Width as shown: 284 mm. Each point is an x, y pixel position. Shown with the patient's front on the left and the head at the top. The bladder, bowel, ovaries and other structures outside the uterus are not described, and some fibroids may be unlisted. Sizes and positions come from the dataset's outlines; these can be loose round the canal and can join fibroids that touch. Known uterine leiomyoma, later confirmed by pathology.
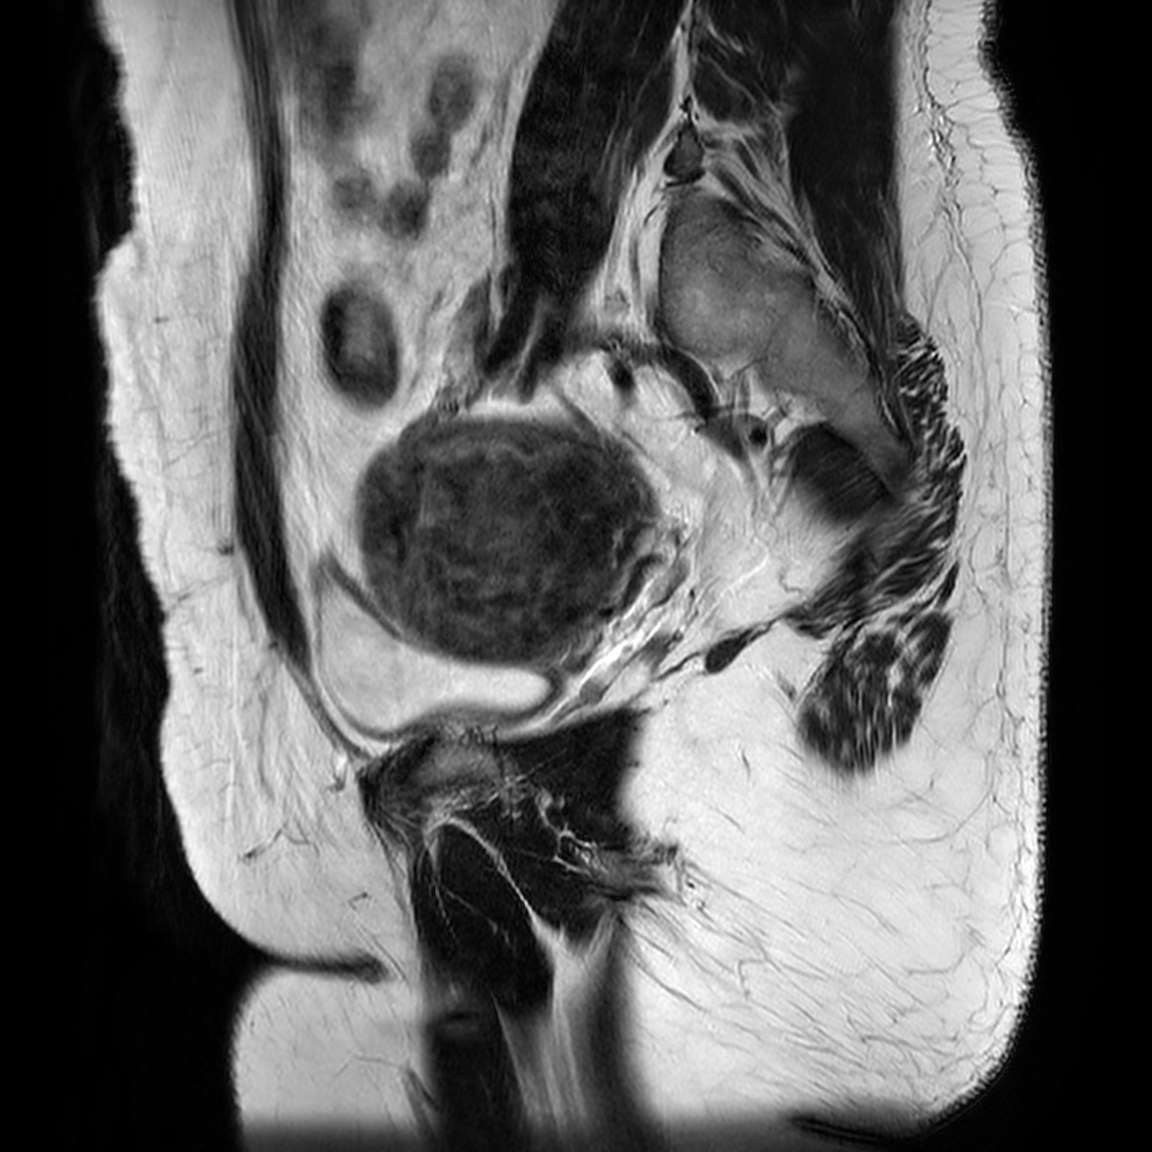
MRI of the female pelvis, T2-weighted sagittal image, whole slice.
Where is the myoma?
(491, 541).
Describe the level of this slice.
The slice passes through fibroid tissue at the edge of the uterus.
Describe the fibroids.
There is a 75 x 63 mm myoma.